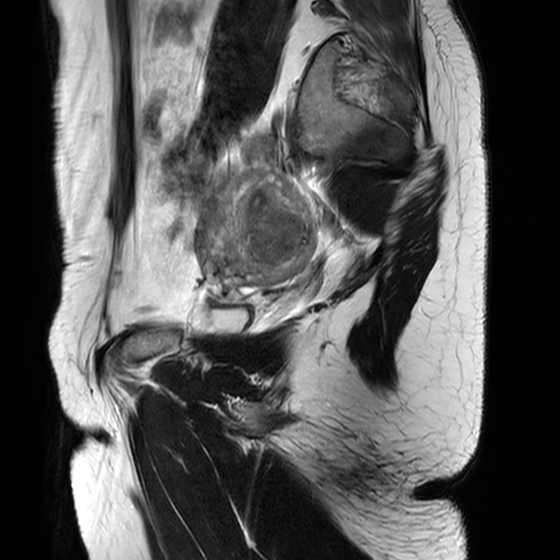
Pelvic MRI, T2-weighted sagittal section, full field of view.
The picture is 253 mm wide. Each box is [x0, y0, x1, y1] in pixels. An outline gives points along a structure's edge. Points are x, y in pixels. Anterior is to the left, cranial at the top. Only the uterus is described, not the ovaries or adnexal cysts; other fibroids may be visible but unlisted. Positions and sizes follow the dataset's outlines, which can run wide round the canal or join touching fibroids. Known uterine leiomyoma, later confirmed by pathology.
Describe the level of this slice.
The plane lies through the edge of the endometrial canal.
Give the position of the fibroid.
Box [252, 211, 304, 264].
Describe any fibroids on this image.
An intramural fibroid in the posterior body just below the fundus at (278, 237) measures 27 x 22 mm. It is hypointense to the myometrium on T2.
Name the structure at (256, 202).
Endometrium.